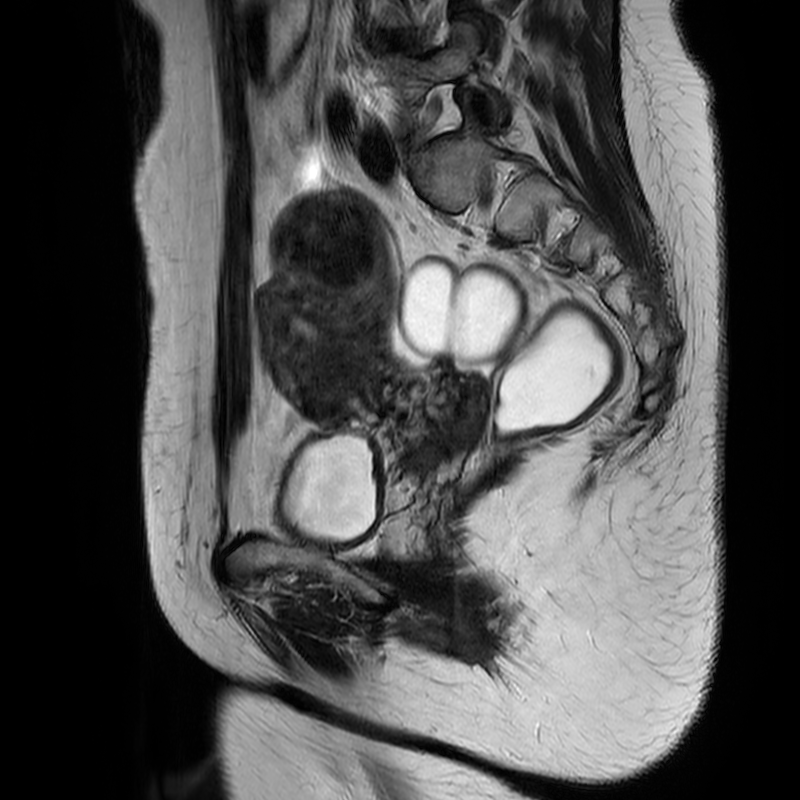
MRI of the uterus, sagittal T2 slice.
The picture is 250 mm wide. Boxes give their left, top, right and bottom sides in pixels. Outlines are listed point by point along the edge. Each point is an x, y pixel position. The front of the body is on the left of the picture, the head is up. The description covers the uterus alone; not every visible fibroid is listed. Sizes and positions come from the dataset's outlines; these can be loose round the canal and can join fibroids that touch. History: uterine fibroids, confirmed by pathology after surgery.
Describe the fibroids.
This slice shows at least two fibroids. Fibroid 1 at (328, 242): 32 x 27 mm, intramural/subserosal, in the posterior fundus. Fibroid 2 at (316, 410): 14 x 8 mm, intramural/subserosal, in the anterior body just above the isthmus. Both are T2 hypointense to the myometrium. Fibroid 1 lies mostly within the myometrium and has a subserosal part. Fibroid 1 lies 12 mm from the endometrium.
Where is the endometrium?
Box left=290, top=315, right=319, bottom=342.
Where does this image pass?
The slice passes through the endometrial canal.